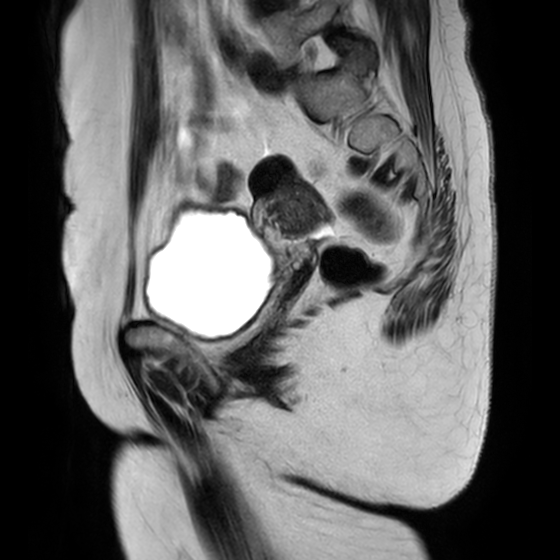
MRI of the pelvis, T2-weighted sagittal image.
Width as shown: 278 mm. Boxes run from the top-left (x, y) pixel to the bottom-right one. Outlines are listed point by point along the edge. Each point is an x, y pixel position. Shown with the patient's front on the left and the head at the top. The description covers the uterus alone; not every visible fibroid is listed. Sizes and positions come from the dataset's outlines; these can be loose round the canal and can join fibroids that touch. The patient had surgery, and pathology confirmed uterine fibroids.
Findings: The slice passes through the lateral part of the uterus, away from the endometrium. A 2.7 x 1.8 cm subserosal fibroid is seen. On T2 it is hypointense relative to the myometrium.
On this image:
- Whole uterus: outline 272,155 287,157 295,166 293,178 312,185 319,192 330,210 326,224 302,236 285,236 280,240 272,240 258,230 252,220 256,199 250,195 248,176 260,160
- Fibroid: outline 272,155 287,157 295,166 295,175 291,181 268,195 251,197 248,176 260,160
Impression: Subserosal uterine fibroid, 2.7 x 1.8 cm in this plane.